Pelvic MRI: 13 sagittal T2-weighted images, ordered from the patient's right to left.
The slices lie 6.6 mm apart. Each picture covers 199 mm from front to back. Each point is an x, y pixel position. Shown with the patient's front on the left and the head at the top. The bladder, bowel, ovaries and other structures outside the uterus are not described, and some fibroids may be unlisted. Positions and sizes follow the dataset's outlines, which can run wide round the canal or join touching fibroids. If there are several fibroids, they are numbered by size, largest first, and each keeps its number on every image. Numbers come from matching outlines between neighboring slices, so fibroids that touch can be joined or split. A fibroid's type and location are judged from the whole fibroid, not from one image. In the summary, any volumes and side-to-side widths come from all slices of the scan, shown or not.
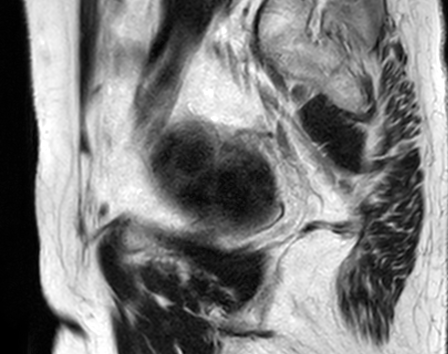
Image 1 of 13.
The slice passes through the right lateral part of the uterus. This slice shows at least three fibroids. Fibroid 1: 17 x 14 mm. Fibroid 3: 23 x 16 mm, intramural. Fibroid 4: 15 x 14 mm, intramural. All are hypointense to the myometrium on T2. Points: myometrium (227, 154), fibroid 1 (193, 157), fibroid 3 (233, 192), fibroid 4 (193, 197).
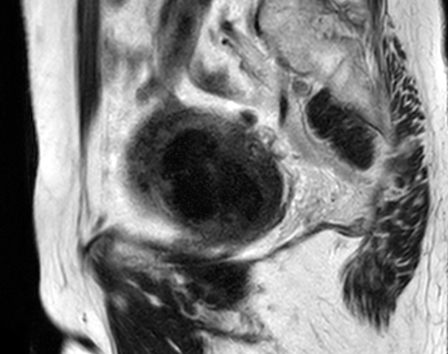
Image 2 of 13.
This image runs through the right lateral part of the uterus. At least three fibroids are seen. Fibroid 1: 28 x 19 mm. Fibroid 3: 31 x 18 mm, intramural. Fibroid 4: 25 x 20 mm, intramural. All are T2 hypointense to the myometrium. Points: myometrium (141, 175), fibroid 1 (190, 148), fibroid 3 (236, 187), fibroid 4 (193, 199).
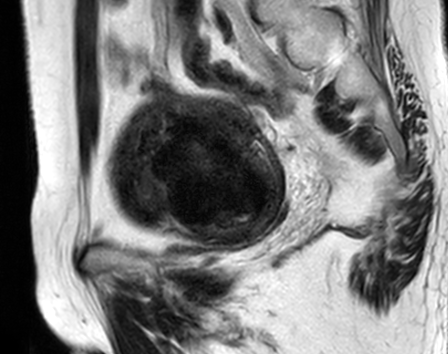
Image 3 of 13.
The plane lies through the right lateral part of the uterus. At least two fibroids are seen. Fibroids 1 and 2: 66 x 50 mm together, as they touch, T2 hypointense to the myometrium. Points: myometrium (140, 136), fibroids 1 and 2 (207, 178).
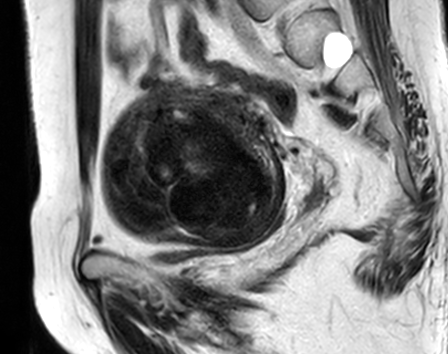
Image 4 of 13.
Level: through the right lateral part of the uterus. Two fibroids are recorded on this image. Fibroid 1: 62 x 47 mm, intramural/subserosal. Fibroid 2: 38 x 22 mm, intramural. Both are hypointense to the myometrium on T2. Points: myometrium (127, 143), fibroid 1 (218, 184), fibroid 2 (138, 206).
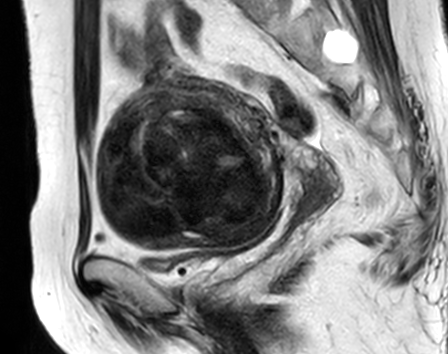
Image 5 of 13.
The plane lies through the right lateral part of the uterus. At least one fibroid is seen. Fibroid 1: 77 x 69 mm, intramural/subserosal, T2 hypointense to the myometrium. Points: myometrium (169, 93), fibroid 1 (158, 173).
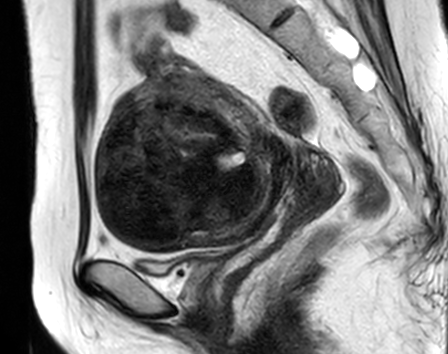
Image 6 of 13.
The slice passes through the right lateral part of the uterus, away from the endometrium. This slice shows at least two fibroids. Fibroid 1: 76 x 66 mm, intramural/subserosal, T2 hypointense to the myometrium. Fibroid 8: 12 x 6 mm, intramural/subserosal. Points: myometrium (289, 166), fibroid 1 (164, 171), fibroid 8 (125, 99).
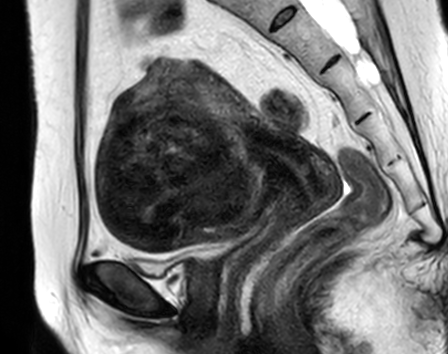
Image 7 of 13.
The slice passes through the endocervical canal, with the endometrium out of plane. This slice shows at least two fibroids. Fibroid 1: 70 x 62 mm, intramural/subserosal. Fibroid 8: 14 x 6 mm, intramural/subserosal. There is a nabothian cyst of 6 mm. Points: myometrium (169, 86), endocervical canal (293, 165), fibroid 1 (162, 172), fibroid 8 (125, 97), nabothian cyst (304, 171).
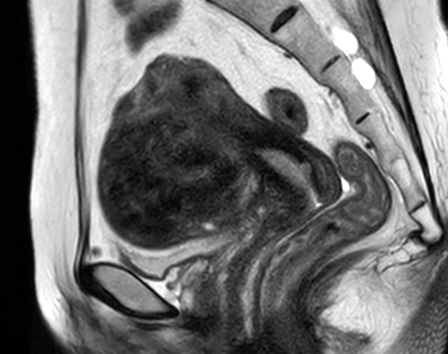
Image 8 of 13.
This image runs through the cervix and its canal but beside the endometrium. This slice shows at least three fibroids. Fibroid 1: 60 x 42 mm, intramural/subserosal. Fibroid 6: 12 x 9 mm, intramural, T2 hypointense to the myometrium. Fibroid 8: 13 x 8 mm, intramural/subserosal, T2 isointense to the myometrium. There is a nabothian cyst of 6 mm. Points: myometrium (164, 114), endocervical canal (291, 169), fibroid 1 (171, 193), fibroid 6 (196, 83), fibroid 8 (125, 103), nabothian cyst (306, 167).
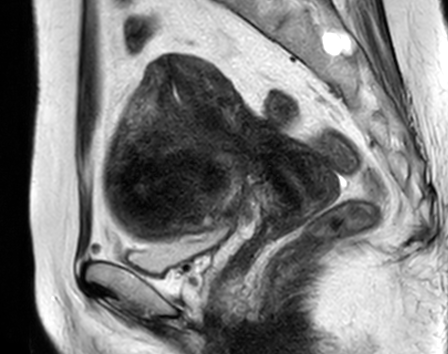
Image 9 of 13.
The plane lies through the endocervical canal and the edge of the endometrial canal. Two fibroids are recorded on this image. Fibroid 1: 58 x 41 mm, intramural/subserosal. Fibroid 10: 7 x 6 mm, intramural. Points: myometrium (154, 116), endocervical canal (298, 183), endometrial canal (176, 94), fibroid 1 (165, 187), fibroid 10 (226, 102).
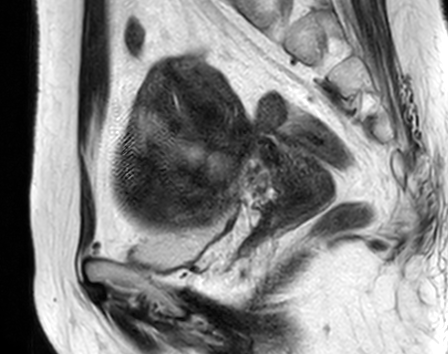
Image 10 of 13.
The slice passes through the edge of the endometrial canal. This slice shows at least three fibroids. Fibroid 1: 48 x 32 mm, T2 hypointense to the myometrium. Fibroid 5: 14 x 12 mm, intramural, T2 hypointense to the myometrium. Fibroid 9: 7 x 6 mm, intramural. Points: cervical stroma (303, 184), endometrial canal (175, 97), fibroid 1 (159, 185), fibroid 5 (211, 113), fibroid 9 (174, 125).
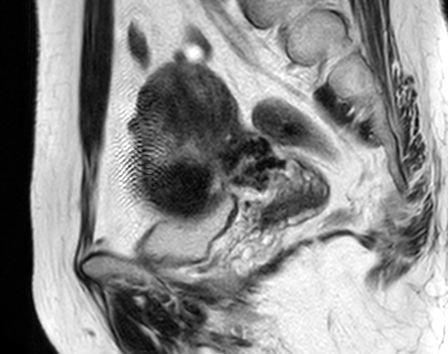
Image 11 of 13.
The plane lies through the left lateral part of the uterus. Two fibroids are recorded on this image. Fibroid 1: 29 x 27 mm, T2 hypointense to the myometrium. Fibroid 7: 11 x 9 mm, intramural/subserosal. Points: myometrium (194, 120), fibroid 1 (182, 187), fibroid 7 (147, 95).
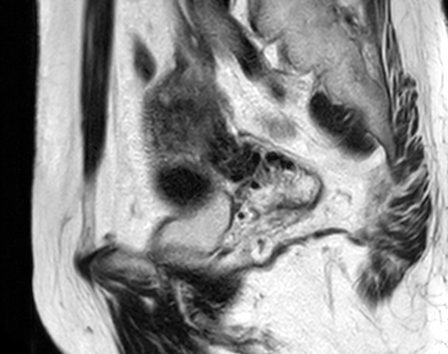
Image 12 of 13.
The plane lies through the left lateral part of the uterus, away from the endometrium. One fibroid is recorded on this image. Fibroid 1: 24 x 17 mm, T2 hypointense to the myometrium. Points: myometrium (182, 119), fibroid 1 (180, 186).
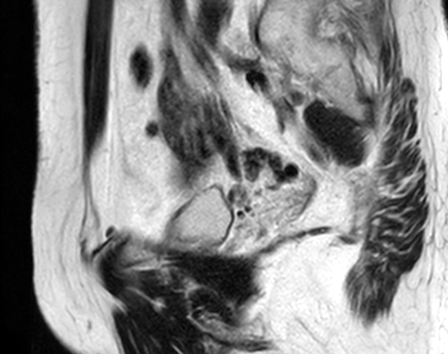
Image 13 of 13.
This image runs through the left lateral part of the uterus. Points: myometrium (196, 125).
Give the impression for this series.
Ten fibroids are numbered. Fibroid 1, the largest (image 6): 76 x 66 x 79 mm, intramural/subserosal, T2 hypointense to the myometrium. Fibroid 2 (image 4): 38 x 22 mm, intramural, T2 hypointense to the myometrium. Fibroid 3 (image 2): 31 x 18 mm, intramural, T2 hypointense to the myometrium. The fibroids together take up about 149 mL. Nabothian cysts are present, up to 6 mm. Pathology after surgery confirmed uterine fibroids.